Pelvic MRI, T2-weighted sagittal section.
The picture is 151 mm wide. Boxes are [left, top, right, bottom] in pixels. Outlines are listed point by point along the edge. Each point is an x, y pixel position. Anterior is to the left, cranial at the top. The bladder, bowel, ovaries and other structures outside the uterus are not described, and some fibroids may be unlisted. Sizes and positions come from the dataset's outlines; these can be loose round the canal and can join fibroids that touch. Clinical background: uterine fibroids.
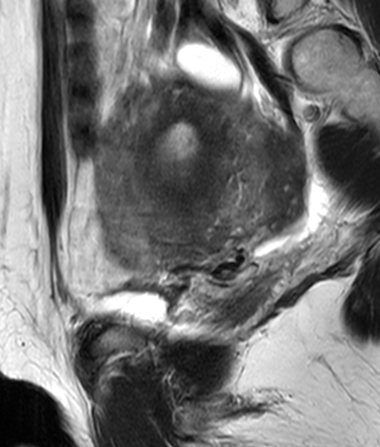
Level: through the endometrial canal. There is a 37 x 17 mm intramural/subserosal myoma. On T2 it is hypointense relative to the myometrium.
Uterus with any fibroids: outline 169,65 210,86 239,86 263,94 290,112 303,134 305,208 259,242 235,279 139,272 106,260 93,187 98,133 123,86.
Endometrial canal: outline 178,122 194,126 199,142 199,148 189,161 188,178 185,185 172,183 156,165 159,137 170,125.
Myoma: outline 270,131 293,139 297,145 296,154 304,165 304,183 299,192 301,211 291,220 279,214 266,186 276,164 269,158 263,143 264,136.